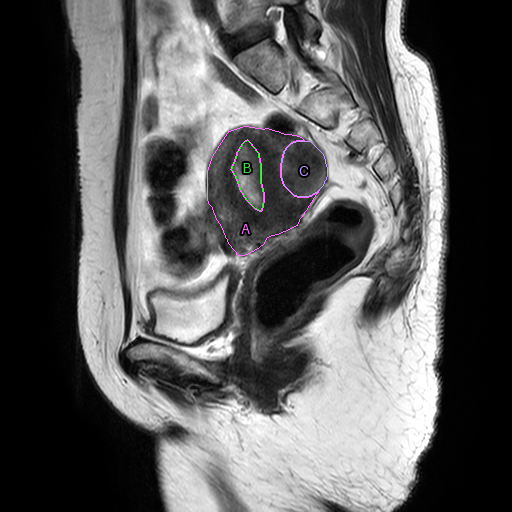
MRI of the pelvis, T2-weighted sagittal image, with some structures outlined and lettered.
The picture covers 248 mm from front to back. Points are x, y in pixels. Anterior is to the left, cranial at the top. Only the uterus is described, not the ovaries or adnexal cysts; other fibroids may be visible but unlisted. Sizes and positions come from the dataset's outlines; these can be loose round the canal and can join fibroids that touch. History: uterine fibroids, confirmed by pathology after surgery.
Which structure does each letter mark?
A: myometrium
B: endometrial canal
C: leiomyoma
This image runs through the endometrial canal. A 28 x 24 mm intramural/subserosal leiomyoma is seen in the posterior body at (304, 171). The endometrium is about 8 mm thick on this image.